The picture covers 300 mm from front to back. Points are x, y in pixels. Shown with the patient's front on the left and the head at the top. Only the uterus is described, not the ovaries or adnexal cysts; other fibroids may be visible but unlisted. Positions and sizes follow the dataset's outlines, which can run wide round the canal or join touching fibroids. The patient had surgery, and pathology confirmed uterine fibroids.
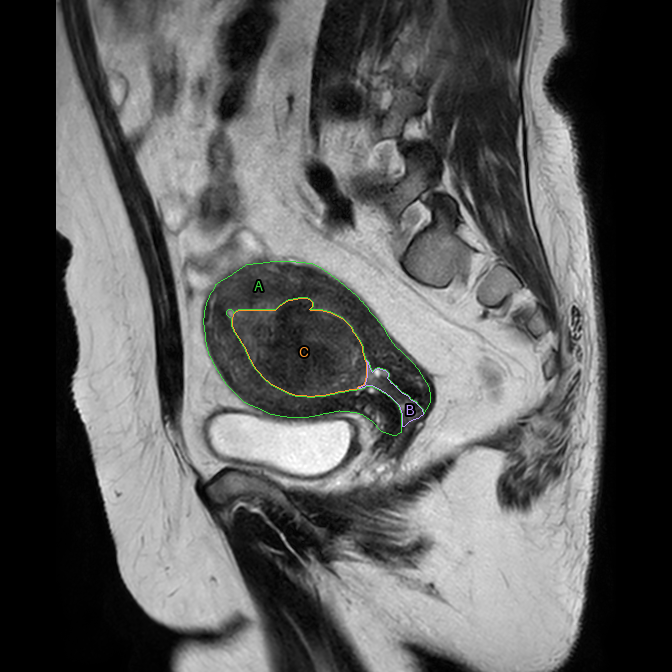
MRI of the uterus, sagittal T2 slice, with lettered outlines.
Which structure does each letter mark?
A: myometrium and cervical stroma
B: endocervical canal
C: leiomyoma
This image runs through the endocervical canal and the edge of the endometrial canal. There is a 67 x 42 mm leiomyoma. It is heterogeneous on T2, with areas of lower and higher signal.